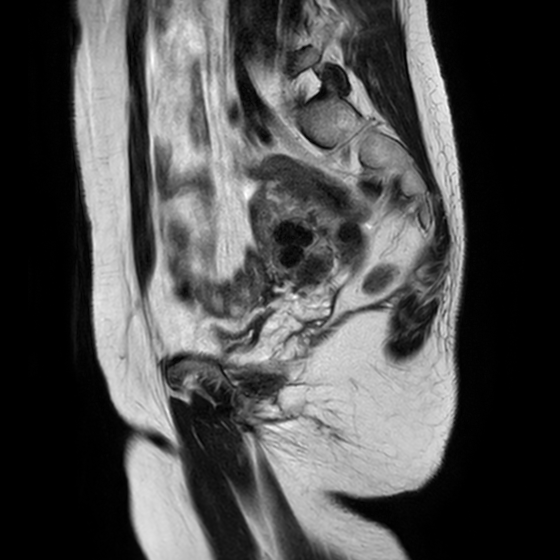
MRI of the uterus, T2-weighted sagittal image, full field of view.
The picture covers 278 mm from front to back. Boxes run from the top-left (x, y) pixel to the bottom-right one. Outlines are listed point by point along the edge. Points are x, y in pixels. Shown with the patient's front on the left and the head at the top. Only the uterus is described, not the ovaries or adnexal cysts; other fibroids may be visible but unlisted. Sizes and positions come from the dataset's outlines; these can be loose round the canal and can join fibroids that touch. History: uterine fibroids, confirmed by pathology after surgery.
This image runs through the lateral part of the uterus. At least three leiomyomas are seen. Leiomyoma 1: 2.4 x 2.1 cm, intramural. Leiomyoma 2: 2.2 x 1.4 cm, intramural. Leiomyoma 3: 1.2 x 1.1 cm. All are hypointense to the myometrium on T2.
The uterus is seen at outline 267,180 290,180 328,195 368,233 363,249 305,293 275,285 263,266 248,206.
Leiomyoma 1: outline 284,221 306,227 313,235 313,241 301,247 304,250 304,257 295,266 287,268 277,258 280,249 284,247 273,238 274,230.
Leiomyoma 2 occupies outline 323,248 328,249 332,254 331,269 318,282 300,282 297,279 297,270 307,255.
Leiomyoma 3 is seen at outline 348,221 357,224 360,229 360,234 351,241 346,242 339,236 339,225.